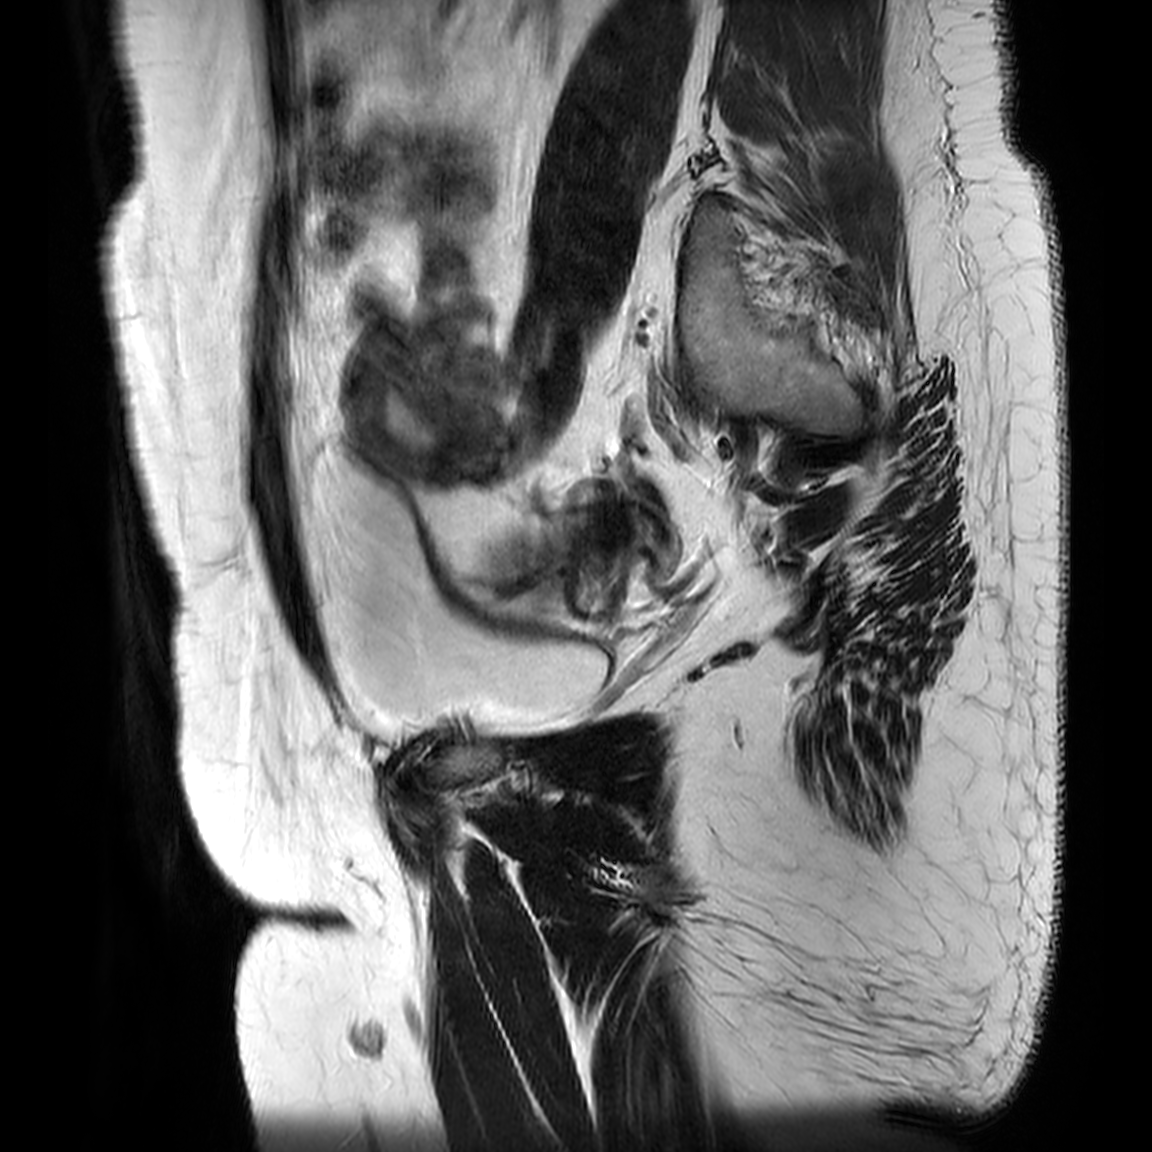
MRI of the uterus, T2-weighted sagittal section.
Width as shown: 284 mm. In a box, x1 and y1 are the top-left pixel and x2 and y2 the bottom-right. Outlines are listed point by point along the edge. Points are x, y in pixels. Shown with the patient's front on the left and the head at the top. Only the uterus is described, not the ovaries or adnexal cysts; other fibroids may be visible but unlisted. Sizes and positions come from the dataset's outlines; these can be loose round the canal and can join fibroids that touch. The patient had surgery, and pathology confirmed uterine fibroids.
Findings: The plane lies through the endometrial canal. There is a 2.2 x 1.8 cm fibroid. It is larger on neighboring slices. It is heterogeneous on T2, with areas of lower and higher signal.
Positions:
- Uterus with any fibroids: outline 383,317 495,360 504,383 499,420 508,450 494,472 460,484 428,485 385,468 350,439 340,411 341,375 353,345
- Endometrium: outline 388,387 396,392 407,416 429,438 423,450 417,452 407,446 390,425 386,410
- Fibroid: outline 637,478 650,483 661,496 667,538 654,544 626,543 613,553 600,553 586,543 588,520 604,496
Impression: Uterine fibroid, 2.2 x 1.8 cm in this plane.